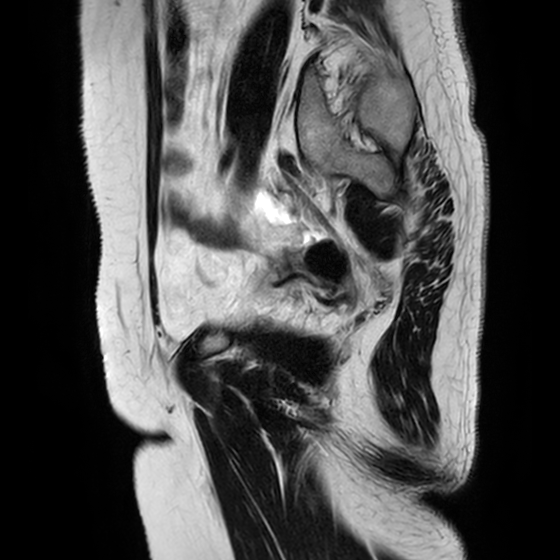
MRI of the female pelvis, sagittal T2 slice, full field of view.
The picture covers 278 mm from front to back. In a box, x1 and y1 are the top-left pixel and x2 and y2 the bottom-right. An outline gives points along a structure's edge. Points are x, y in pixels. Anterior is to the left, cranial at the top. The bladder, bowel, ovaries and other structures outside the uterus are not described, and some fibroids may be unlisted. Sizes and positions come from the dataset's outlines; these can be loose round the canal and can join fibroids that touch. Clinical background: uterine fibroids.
This image runs through fibroid tissue at the edge of the uterus. A fibroid measures 2.4 x 2.0 cm. It is T2 hypointense to the myometrium.
The fibroid lies at outline 325,239 332,240 346,257 346,274 339,284 317,276 305,264 307,250.